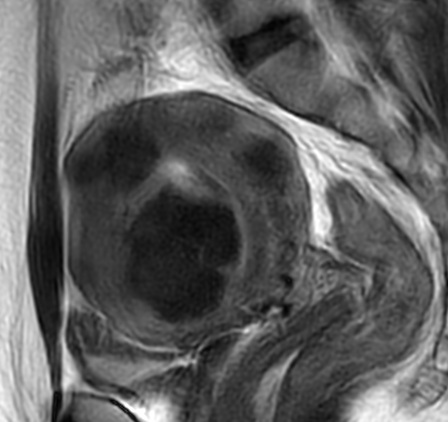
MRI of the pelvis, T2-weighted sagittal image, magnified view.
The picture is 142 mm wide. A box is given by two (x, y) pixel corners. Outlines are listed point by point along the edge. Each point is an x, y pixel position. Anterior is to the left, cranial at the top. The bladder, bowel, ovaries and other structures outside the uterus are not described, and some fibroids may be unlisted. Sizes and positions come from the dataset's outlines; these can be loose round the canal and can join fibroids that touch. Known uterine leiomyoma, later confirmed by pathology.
The slice passes through the edge of the endometrial canal. At least five fibroids are seen. Fibroid 1 at (177, 245): 4.4 x 3.7 cm, in the anterior body, T2 hypointense to the myometrium. Fibroid 2 at (129, 153): 3.0 x 2.1 cm, in the anterior fundus, T2 hypointense to the myometrium. Fibroid 3 at (269, 167): 1.9 x 1.5 cm, intramural, in the posterior uterine body, T2 hypointense to the myometrium. Fibroid 4 at (221, 122): 1.1 x 0.8 cm, intramural, in the posterior fundus. Fibroid 5 at (82, 274): 8 x 6 mm, intramural/subserosal, in the anterior body.